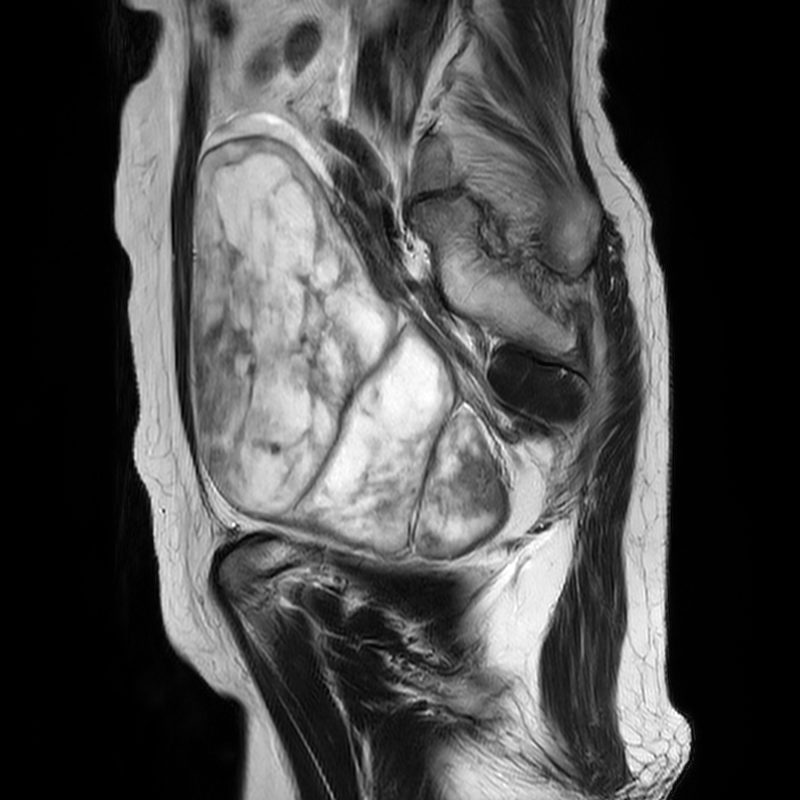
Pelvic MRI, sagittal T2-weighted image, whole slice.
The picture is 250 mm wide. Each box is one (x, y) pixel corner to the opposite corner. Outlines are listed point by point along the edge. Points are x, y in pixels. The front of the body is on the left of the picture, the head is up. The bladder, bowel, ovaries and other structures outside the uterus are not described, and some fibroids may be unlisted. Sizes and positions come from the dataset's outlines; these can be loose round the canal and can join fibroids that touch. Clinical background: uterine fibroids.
Level: through fibroid tissue at the edge of the uterus. There is a 157 x 83 mm leiomyoma. It has heterogeneous T2 signal.